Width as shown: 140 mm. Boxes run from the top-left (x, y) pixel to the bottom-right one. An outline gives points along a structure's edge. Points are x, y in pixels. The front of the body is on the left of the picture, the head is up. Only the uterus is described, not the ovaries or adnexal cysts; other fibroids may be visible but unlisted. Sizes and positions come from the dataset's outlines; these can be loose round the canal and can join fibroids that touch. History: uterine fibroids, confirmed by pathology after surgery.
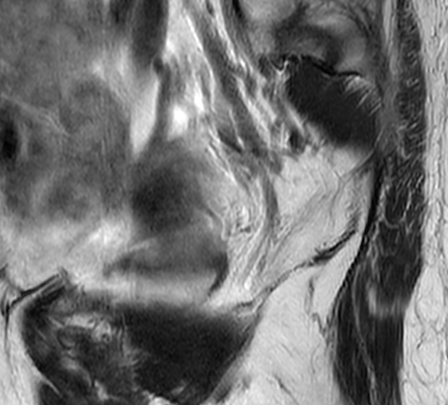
MRI of the pelvis, sagittal T2 slice, close-up.
Level: through the lateral part of the uterus, away from the endometrium. A 17 x 14 mm fibroid is seen. On T2 it is hypointense relative to the myometrium.
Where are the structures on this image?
The uterus occupies box (130, 147) to (200, 235).
Fibroid: box (133, 172) to (181, 217).